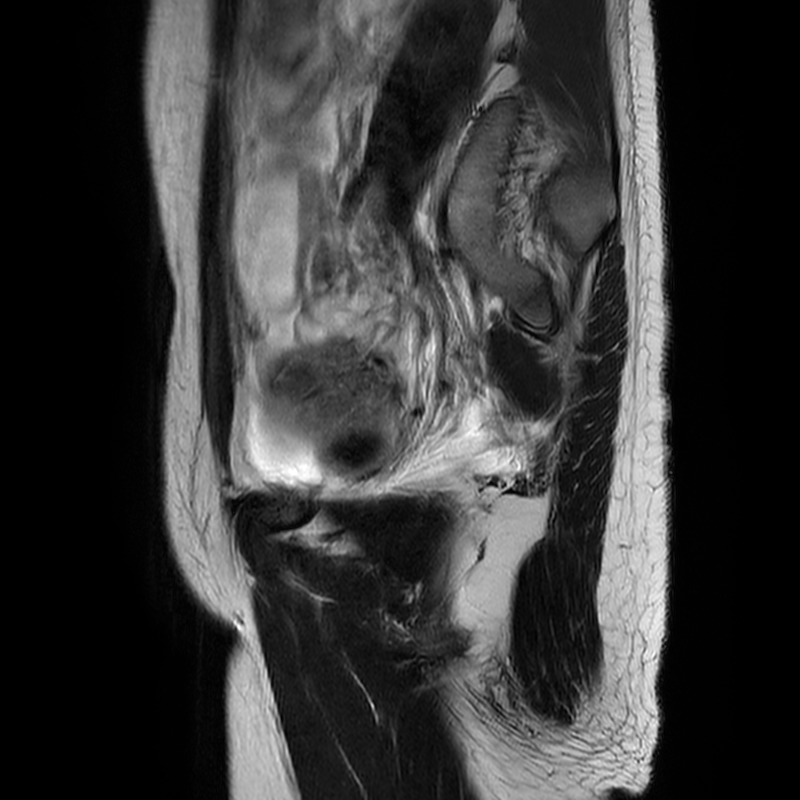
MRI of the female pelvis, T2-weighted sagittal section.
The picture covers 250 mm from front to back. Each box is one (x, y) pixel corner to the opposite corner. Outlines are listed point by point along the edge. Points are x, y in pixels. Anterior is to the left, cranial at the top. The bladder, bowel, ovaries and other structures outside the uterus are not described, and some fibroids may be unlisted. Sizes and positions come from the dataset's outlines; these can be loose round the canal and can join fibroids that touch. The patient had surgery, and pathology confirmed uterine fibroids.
Level: through the lateral part of the uterus. An intramural fibroid measures 2.2 x 1.4 cm. It is T2 hypointense to the myometrium.
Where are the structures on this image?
The whole uterus occupies box (259, 332) to (426, 481).
The fibroid occupies box (318, 427) to (386, 472).